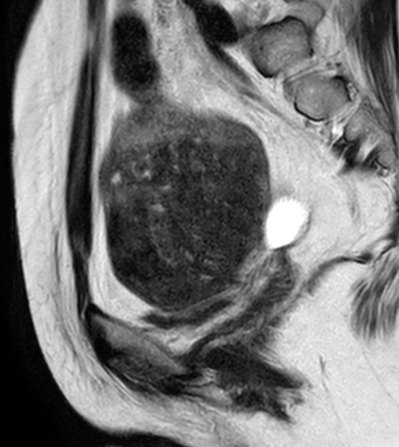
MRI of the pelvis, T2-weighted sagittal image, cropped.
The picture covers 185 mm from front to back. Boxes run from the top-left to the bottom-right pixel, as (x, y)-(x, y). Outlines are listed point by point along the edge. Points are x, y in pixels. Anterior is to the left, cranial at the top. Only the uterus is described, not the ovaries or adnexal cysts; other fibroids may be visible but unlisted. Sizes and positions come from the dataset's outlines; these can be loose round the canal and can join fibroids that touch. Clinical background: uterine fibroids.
The slice passes through the lateral part of the uterus, away from the endometrium. This slice shows at least six fibroids. Fibroid 1: 4.3 x 3.0 cm, intramural/subserosal, heterogeneous T2 signal. Fibroid 2: 3.4 x 1.9 cm, intramural, heterogeneous T2 signal. Fibroid 3: 2.2 x 1.9 cm, intramural. Fibroid 4: 2.5 x 1.5 cm, intramural, T2 hypointense to the myometrium. Fibroid 5: 2.0 x 1.3 cm, intramural/subserosal. Fibroid 6: 1.8 x 1.0 cm, T2 hypointense to the myometrium.
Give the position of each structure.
The uterus is seen at outline (150, 104) (220, 113) (243, 128) (265, 159) (265, 213) (244, 270) (219, 293) (175, 308) (135, 293) (116, 277) (106, 253) (98, 185) (107, 144) (127, 112).
Fibroid 1 occupies outline (217, 127) (232, 128) (249, 137) (263, 153) (266, 174) (266, 202) (263, 207) (227, 201) (209, 187) (203, 173) (203, 152).
Fibroid 2 occupies outline (162, 144) (171, 148) (177, 153) (181, 172) (177, 181) (168, 185) (151, 183) (122, 185) (111, 182) (113, 173) (121, 165) (138, 161).
Fibroid 3 occupies outline (232, 215) (249, 217) (257, 230) (256, 244) (247, 254) (234, 261) (226, 255) (217, 236) (224, 220).
Fibroid 4 occupies outline (129, 246) (155, 253) (171, 268) (170, 273) (163, 278) (143, 280) (124, 275) (120, 271) (119, 261).
Fibroid 5 lies at outline (172, 281) (189, 284) (195, 289) (194, 294) (184, 305) (179, 307) (165, 307) (154, 299) (154, 294) (158, 289).
Fibroid 6: outline (116, 208) (122, 209) (128, 223) (126, 234) (122, 243) (111, 245) (107, 241) (107, 223) (111, 211).